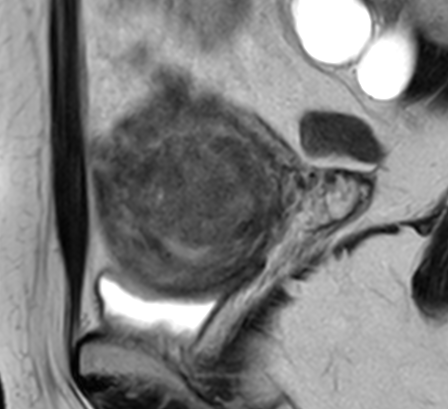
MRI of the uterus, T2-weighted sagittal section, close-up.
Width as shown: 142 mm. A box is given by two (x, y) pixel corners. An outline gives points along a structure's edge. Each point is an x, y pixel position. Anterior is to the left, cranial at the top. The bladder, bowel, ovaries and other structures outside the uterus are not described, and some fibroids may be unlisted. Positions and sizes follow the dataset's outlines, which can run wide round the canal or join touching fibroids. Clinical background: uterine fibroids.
Level: through the lateral part of the uterus, away from the endometrium. A leiomyoma measures 46 x 38 mm. It is about isointense to the myometrium on T2.